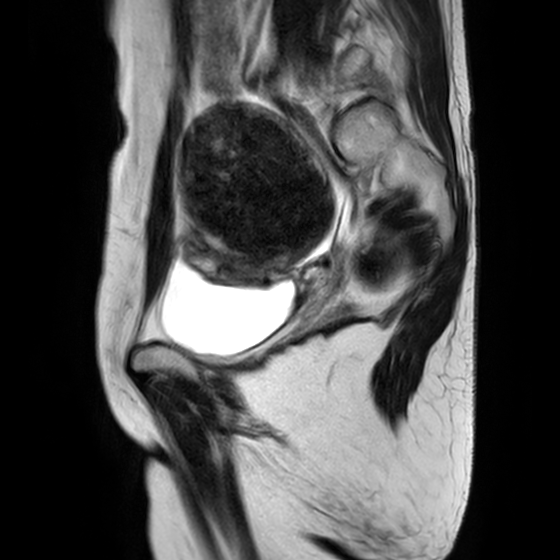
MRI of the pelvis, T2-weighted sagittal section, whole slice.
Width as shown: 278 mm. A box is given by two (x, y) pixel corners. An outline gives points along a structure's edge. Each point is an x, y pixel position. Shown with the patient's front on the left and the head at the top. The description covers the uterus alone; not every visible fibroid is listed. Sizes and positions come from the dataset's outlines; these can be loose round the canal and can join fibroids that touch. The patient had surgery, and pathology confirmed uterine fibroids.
The slice passes through the lateral part of the uterus, away from the endometrium. There is an 8.5 x 6.5 cm intramural/subserosal fibroid. It bulges the serosal contour. It is hypointense to the myometrium on T2.
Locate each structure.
The uterus with any fibroids is seen at box (180, 101)-(336, 268).
Fibroid: box (180, 101)-(332, 257).